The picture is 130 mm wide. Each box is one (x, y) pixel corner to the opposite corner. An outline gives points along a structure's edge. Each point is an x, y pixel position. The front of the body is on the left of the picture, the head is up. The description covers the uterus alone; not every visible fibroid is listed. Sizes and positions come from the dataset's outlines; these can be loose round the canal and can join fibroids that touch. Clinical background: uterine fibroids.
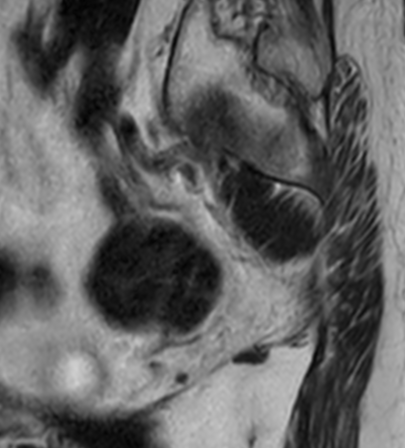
Pelvic MRI, T2-weighted sagittal section, cropped.
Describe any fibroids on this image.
There is a 4.4 x 4.1 cm myoma. It is hypointense to the myometrium on T2.
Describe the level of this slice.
This image runs through fibroid tissue at the edge of the uterus.
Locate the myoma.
Box (86, 214) to (220, 332).